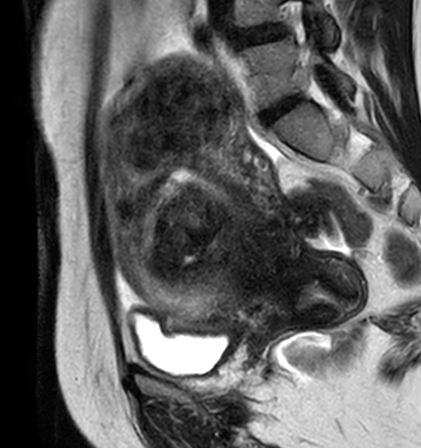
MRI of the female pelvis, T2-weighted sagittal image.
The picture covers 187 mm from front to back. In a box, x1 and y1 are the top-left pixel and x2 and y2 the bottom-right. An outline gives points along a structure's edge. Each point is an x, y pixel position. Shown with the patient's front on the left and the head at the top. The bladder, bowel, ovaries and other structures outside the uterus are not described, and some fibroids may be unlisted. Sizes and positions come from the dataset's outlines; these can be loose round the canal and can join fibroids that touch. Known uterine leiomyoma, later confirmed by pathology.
Findings: The slice passes along the endocervical canal and up the endometrial canal. At least two leiomyomas are seen. Leiomyoma 1: 5.3 x 3.8 cm, in the posterior body, T2 hypointense to the myometrium. Leiomyoma 2: 4.6 x 3.2 cm, in the anterior body, heterogeneous T2 signal.
Positions:
- Uterus with any fibroids: box x1=100 y1=53 x2=357 y2=338
- Endometrial canal: outline 178,170 192,171 199,177 218,187 222,191 224,197 219,196 202,185 184,184 159,206 149,226 149,217 160,198 162,187 169,175
- Endocervical canal: outline 312,282 318,283 327,293 340,300 350,300 352,306 343,314 336,305 330,302 316,302 298,312 301,291 307,284
- Leiomyoma 1: box x1=115 y1=71 x2=230 y2=167
- Leiomyoma 2: box x1=146 y1=185 x2=230 y2=278
Impression: Multiple uterine leiomyomas, the largest 5.3 x 3.8 cm in this plane.